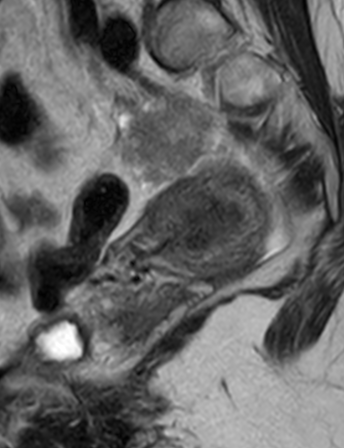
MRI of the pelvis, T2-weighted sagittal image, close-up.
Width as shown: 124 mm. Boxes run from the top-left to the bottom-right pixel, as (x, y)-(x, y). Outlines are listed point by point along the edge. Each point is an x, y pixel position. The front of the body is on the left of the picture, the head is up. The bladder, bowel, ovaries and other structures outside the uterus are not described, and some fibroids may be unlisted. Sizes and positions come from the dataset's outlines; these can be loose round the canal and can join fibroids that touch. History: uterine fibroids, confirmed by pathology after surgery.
The slice passes through the lateral part of the uterus, away from the endometrium. There is a 3.6 x 2.8 cm subserosal fibroid. It is mostly exophytic.
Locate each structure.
The whole uterus occupies box (117, 107)-(275, 283).
The fibroid is seen at box (121, 107)-(220, 182).